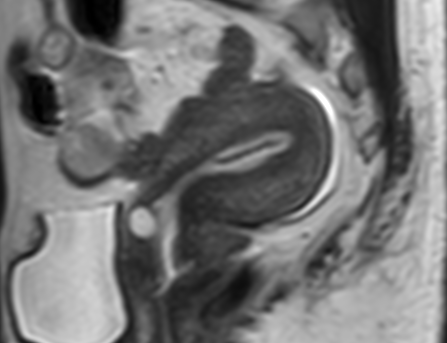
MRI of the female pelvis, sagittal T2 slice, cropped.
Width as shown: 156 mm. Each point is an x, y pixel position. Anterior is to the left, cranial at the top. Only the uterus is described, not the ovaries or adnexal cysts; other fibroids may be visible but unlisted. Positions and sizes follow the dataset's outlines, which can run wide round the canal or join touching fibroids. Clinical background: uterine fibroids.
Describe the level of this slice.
This image runs through the endometrial and endocervical canals.
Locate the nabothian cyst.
(143, 225).
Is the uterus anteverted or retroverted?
The uterus is retroverted.
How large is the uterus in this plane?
The uterus is 96 x 56 mm on this image.